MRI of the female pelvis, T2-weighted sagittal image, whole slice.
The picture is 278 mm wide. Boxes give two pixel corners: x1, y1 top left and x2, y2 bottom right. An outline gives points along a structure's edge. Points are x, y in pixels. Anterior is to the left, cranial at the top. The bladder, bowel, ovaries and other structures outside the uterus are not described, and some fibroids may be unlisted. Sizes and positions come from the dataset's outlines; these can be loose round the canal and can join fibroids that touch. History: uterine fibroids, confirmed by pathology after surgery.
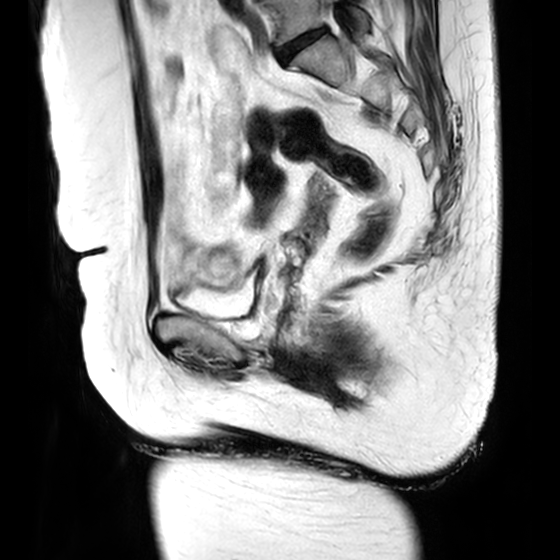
Level: through the lateral part of the uterus, away from the endometrium.
[{"name": "uterus", "at": "outline 316,172 329,180 339,197 325,234 308,259 296,244 280,245 279,235 291,229 304,211 304,184"}]